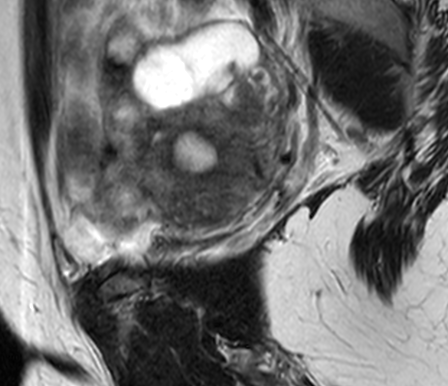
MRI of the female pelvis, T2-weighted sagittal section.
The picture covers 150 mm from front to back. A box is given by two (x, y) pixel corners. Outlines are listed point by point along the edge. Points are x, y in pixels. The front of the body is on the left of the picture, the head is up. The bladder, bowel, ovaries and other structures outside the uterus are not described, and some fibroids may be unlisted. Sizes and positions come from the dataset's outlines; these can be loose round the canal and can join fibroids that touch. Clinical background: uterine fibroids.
The slice passes through the body of the uterus and its endometrium.
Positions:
- Uterus: box (146, 111)-(257, 225)
- Endometrium: box (173, 133)-(217, 172)